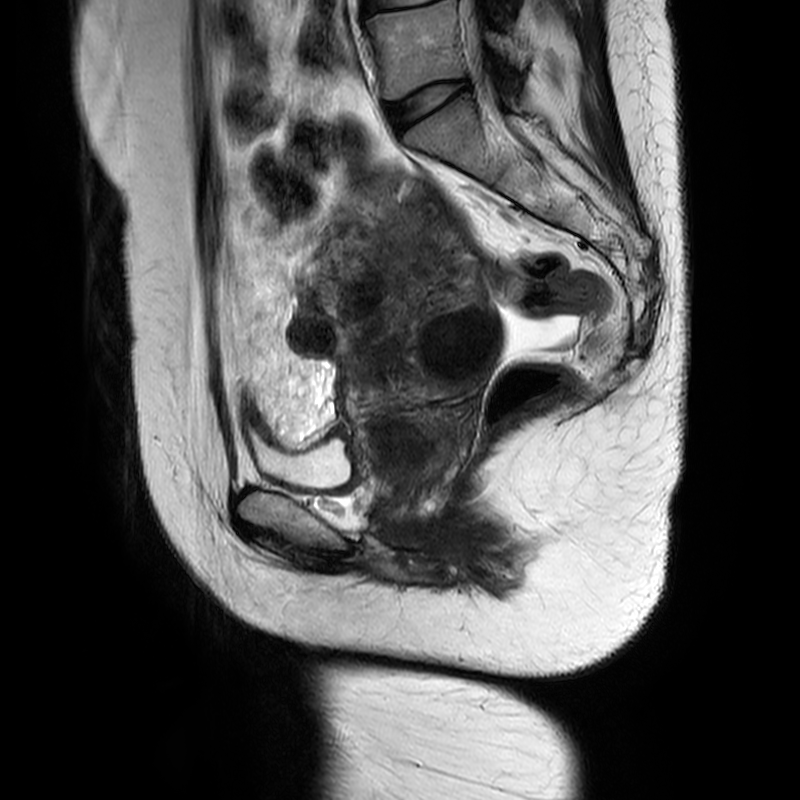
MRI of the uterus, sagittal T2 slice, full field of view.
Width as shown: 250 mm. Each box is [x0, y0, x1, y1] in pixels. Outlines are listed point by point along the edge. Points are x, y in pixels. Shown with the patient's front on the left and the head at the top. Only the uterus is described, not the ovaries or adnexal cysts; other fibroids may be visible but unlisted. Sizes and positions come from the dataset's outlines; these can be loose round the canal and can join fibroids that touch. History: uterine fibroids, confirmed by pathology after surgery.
The plane lies through the lateral part of the uterus, away from the endometrium. At least three myomas are seen. Myoma 1 at (460, 342): 27 x 23 mm. Myoma 2 at (360, 299): 19 x 14 mm, intramural. Myoma 3 at (314, 337): 16 x 13 mm, intramural/subserosal. All are hypointense to the myometrium on T2. Myoma 1 is larger on neighboring slices.